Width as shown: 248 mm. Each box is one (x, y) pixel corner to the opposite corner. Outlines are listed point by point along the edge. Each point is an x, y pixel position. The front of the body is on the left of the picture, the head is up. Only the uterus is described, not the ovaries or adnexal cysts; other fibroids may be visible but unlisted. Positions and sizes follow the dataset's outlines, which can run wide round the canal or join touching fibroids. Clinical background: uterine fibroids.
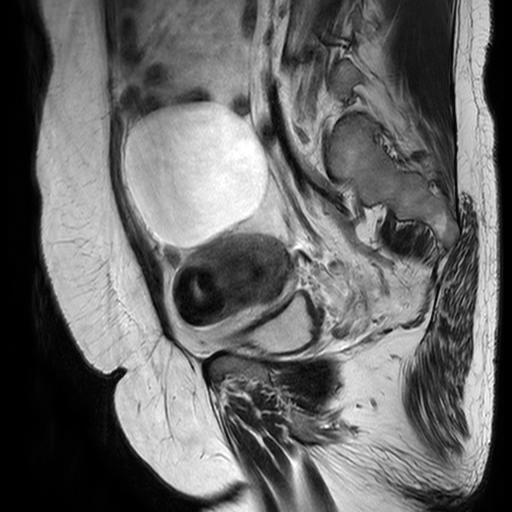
MRI of the female pelvis, T2-weighted sagittal image, full field of view.
The plane lies through the lateral part of the uterus, away from the endometrium. An intramural/subserosal leiomyoma measures 29 x 23 mm. It lies mostly within the myometrium and has a subserosal part. It is hypointense to the myometrium on T2.
Positions:
- Uterus with any fibroids: box (172, 233) to (290, 326)
- Leiomyoma: box (175, 267) to (222, 324)